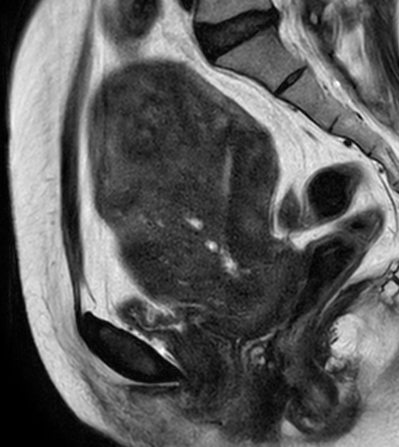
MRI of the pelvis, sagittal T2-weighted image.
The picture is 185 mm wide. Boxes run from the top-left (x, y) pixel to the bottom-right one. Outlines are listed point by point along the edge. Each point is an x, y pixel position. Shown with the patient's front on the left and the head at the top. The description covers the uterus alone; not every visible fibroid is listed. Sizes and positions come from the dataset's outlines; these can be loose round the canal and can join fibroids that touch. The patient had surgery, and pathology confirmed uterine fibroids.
Level: through the endometrial canal. This slice shows at least seven fibroids. Fibroid 1: 34 x 30 mm, in the anterior uterine body, T2 isointense to the myometrium. Fibroid 2: 36 x 28 mm, intramural/subserosal, low in the anterior body, near the isthmus. Fibroid 3: 35 x 23 mm, in the anterior fundus, T2 isointense to the myometrium. Fibroid 4: 24 x 18 mm, T2 isointense to the myometrium. Fibroid 5: 26 x 11 mm, intramural, at the fundus. Fibroid 6: 18 x 12 mm, intramural, high in the posterior body, near the fundus. Fibroid 7: 15 x 8 mm, intramural, T2 isointense to the myometrium.
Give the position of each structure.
The whole uterus lies at box (88, 59) to (300, 336).
The canal at the isthmus is seen at outline 224,247 228,249 232,260 231,262 245,270 240,270 233,274 229,273 227,265 222,261 222,249.
The endometrial canal lies at box (223, 149) to (230, 199).
Fibroid 1: box (156, 173) to (224, 239).
Fibroid 2: box (120, 235) to (188, 295).
Fibroid 3 lies at box (113, 96) to (176, 158).
Fibroid 4: box (97, 179) to (139, 218).
Fibroid 5 lies at box (142, 72) to (197, 93).
Fibroid 6 lies at box (247, 151) to (271, 187).
Fibroid 7: box (109, 73) to (134, 97).